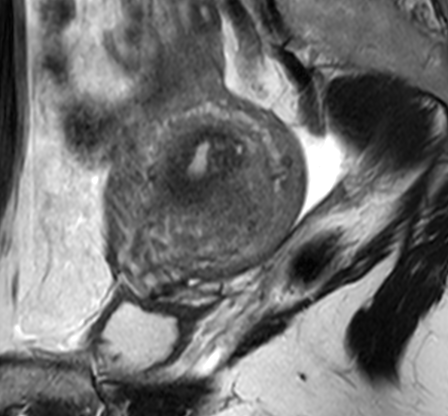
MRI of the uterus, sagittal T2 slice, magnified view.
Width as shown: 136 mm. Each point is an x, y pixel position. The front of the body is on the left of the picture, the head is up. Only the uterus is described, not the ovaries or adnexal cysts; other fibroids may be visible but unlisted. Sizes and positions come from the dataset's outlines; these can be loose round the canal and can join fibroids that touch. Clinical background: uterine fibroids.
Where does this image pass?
The plane lies through the myometrium, at the margin of the endometrial canal.
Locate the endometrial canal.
(200, 164).
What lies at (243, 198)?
Fibroid.
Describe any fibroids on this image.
A 1.9 x 1.7 cm intramural fibroid is seen high in the posterior body, near the fundus at (243, 198). This slice cuts it off-center. It is about isointense to the myometrium on T2.